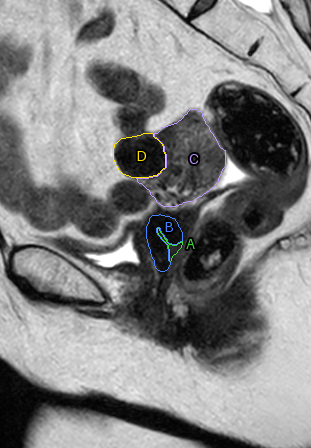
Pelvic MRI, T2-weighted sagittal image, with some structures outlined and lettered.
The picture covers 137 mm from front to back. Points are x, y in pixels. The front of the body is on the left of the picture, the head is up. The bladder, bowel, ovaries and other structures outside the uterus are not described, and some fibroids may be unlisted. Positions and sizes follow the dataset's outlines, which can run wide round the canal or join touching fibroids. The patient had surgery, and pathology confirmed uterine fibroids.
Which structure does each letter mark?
A: endocervical canal
B: myometrium and cervical stroma
C: myometrium and cervical stroma
D: fibroid
The slice passes through the endocervical canal, with the endometrium out of plane. A fibroid at (142, 156) measures 25 x 22 mm. It is T2 hypointense to the myometrium.